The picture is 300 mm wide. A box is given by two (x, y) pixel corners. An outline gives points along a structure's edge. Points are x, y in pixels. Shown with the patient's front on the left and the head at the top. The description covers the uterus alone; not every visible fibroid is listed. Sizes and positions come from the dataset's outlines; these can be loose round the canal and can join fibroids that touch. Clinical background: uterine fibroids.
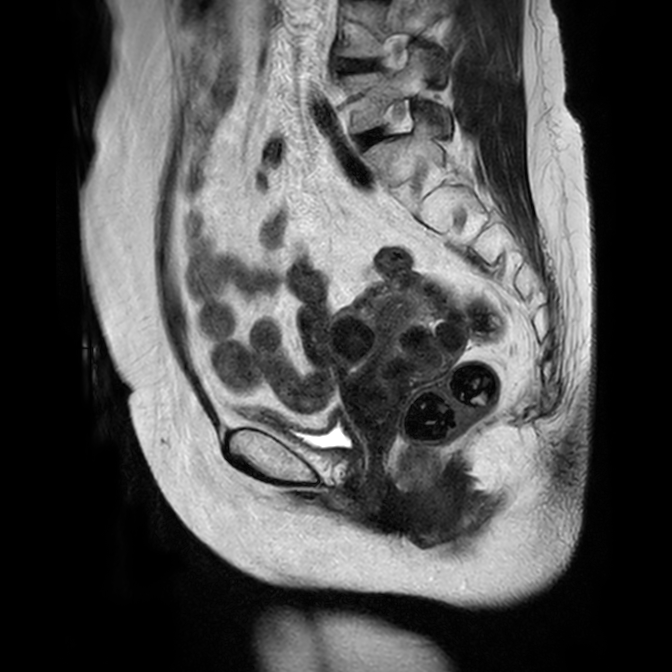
Pelvic MRI, T2-weighted sagittal image.
Findings: The slice passes through the edge of the endometrial canal. This slice shows at least four leiomyomas. Leiomyoma 1: 32 x 25 mm, T2 hypointense to the myometrium. Leiomyoma 2: 22 x 20 mm, intramural, in the anterior body just above the isthmus, T2 hypointense to the myometrium. Leiomyoma 3: 21 x 15 mm, intramural, at the posterior fundus, T2 hypointense to the myometrium. Leiomyoma 4: 8 x 6 mm, in the fundus.
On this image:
- Uterus: box (327, 272)-(470, 440)
- Endometrium: outline (398, 304) (401, 304) (401, 305) (396, 311) (392, 313) (390, 320) (388, 323) (388, 326) (387, 325) (387, 323) (389, 319) (389, 315) (391, 312) (397, 307)
- Leiomyoma 1: outline (420, 325) (433, 351) (441, 356) (439, 368) (436, 371) (419, 371) (415, 366) (414, 374) (407, 379) (409, 387) (403, 392) (398, 392) (394, 388) (393, 378) (381, 377) (381, 368) (386, 361) (392, 359) (404, 365) (414, 365) (403, 349) (401, 335) (407, 333) (410, 327)
- Leiomyoma 2: box (331, 316)-(374, 363)
- Leiomyoma 3: box (434, 310)-(466, 354)
- Leiomyoma 4: box (424, 282)-(440, 294)
Impression: Uterine leiomyomas; the largest on this image measures 32 x 25 mm.